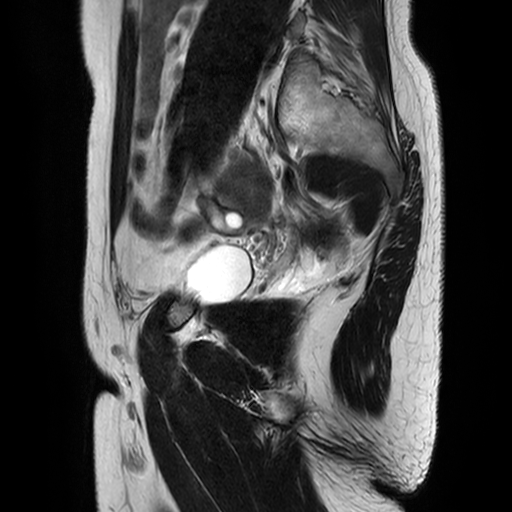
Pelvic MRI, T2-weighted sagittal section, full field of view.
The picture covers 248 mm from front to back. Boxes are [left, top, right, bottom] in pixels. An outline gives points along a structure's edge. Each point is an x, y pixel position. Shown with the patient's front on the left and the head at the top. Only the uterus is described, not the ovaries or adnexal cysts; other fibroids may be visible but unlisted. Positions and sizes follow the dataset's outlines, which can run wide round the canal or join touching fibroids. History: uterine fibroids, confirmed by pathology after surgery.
The plane lies through fibroid tissue at the edge of the uterus. An 18 x 16 mm fibroid is seen. It is larger on neighboring slices. On T2 it is hypointense relative to the myometrium.
On this image:
- Fibroid: box [305, 220, 341, 253]